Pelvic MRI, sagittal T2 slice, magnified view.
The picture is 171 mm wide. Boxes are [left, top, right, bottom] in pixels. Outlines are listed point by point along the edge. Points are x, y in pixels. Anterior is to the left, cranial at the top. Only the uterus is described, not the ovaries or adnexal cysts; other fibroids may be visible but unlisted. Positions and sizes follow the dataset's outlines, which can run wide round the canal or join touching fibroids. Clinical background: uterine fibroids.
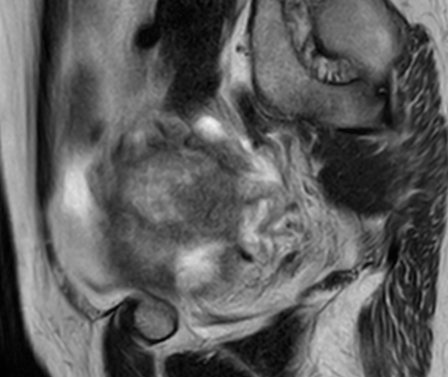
The plane lies through the lateral part of the uterus. Two fibroids are recorded on this image. Fibroid 1 at (147, 185): 36 x 28 mm, intermediate T2 signal. Fibroid 2 at (198, 262): 24 x 17 mm, intramural.